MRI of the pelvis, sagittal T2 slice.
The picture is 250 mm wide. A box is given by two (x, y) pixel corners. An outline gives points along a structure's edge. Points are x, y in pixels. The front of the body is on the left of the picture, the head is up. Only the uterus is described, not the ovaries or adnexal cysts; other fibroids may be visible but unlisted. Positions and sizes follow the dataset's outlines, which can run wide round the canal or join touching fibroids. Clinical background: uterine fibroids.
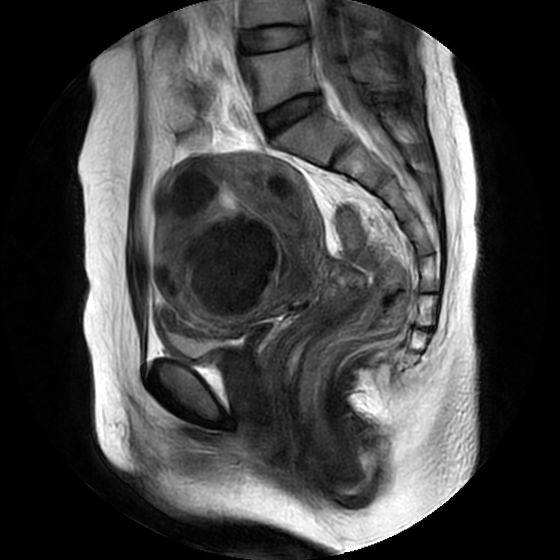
The slice passes through the body of the uterus and its endometrium. This slice shows at least five myomas. Myoma 1: 4.7 x 4.2 cm, in the anterior uterine body, T2 hypointense to the myometrium. Myoma 2: 3.0 x 1.9 cm, at the anterior fundus, T2 hypointense to the myometrium. Myoma 3: 1.3 x 1.1 cm, intramural, in the posterior uterine body, T2 hypointense to the myometrium. Myoma 4: 1.6 x 0.9 cm, intramural/subserosal, in the anterior uterine body, T2 hypointense to the myometrium. Myoma 5: 10 x 7 mm, intramural, at the posterior fundus.
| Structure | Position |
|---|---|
| uterus with any fibroids | box (153, 153)-(363, 331) |
| endometrium | box (220, 183)-(235, 208) |
| myoma 1 | box (184, 213)-(276, 315) |
| myoma 2 | box (155, 170)-(217, 216) |
| myoma 3 | box (267, 174)-(294, 197) |
| myoma 4 | box (154, 266)-(176, 295) |
| myoma 5 | box (244, 173)-(263, 188) |